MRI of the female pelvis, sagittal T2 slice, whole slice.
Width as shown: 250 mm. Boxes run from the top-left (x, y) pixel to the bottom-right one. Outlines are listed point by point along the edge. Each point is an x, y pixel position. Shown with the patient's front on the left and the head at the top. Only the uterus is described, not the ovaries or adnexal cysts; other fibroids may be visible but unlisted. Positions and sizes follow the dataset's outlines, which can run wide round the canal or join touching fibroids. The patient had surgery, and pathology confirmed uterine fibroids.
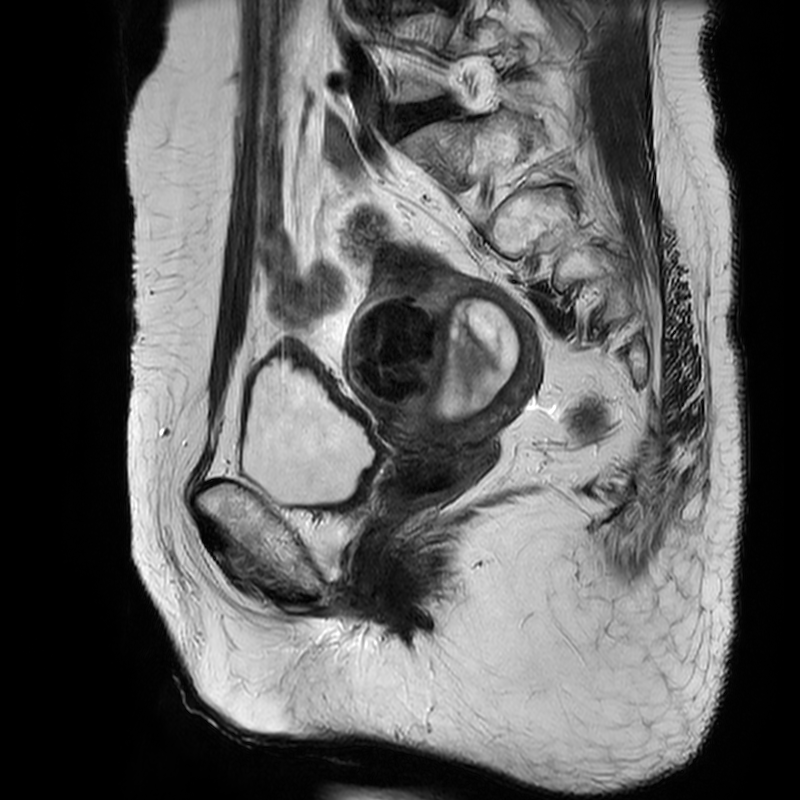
The slice passes through the endometrial canal. At least two fibroids are seen. Fibroid 1: 3.3 x 2.7 cm, low in the anterior body, near the isthmus, T2 hypointense to the myometrium. Fibroid 2: 2.9 x 1.7 cm, in the anterior fundus. Endometrial thickness is about 11 mm here.
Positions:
- Uterus with any fibroids: box (342, 244) to (542, 453)
- Endometrial canal: box (434, 298) to (517, 424)
- Fibroid 1: box (350, 298) to (433, 400)
- Fibroid 2: box (368, 244) to (456, 295)